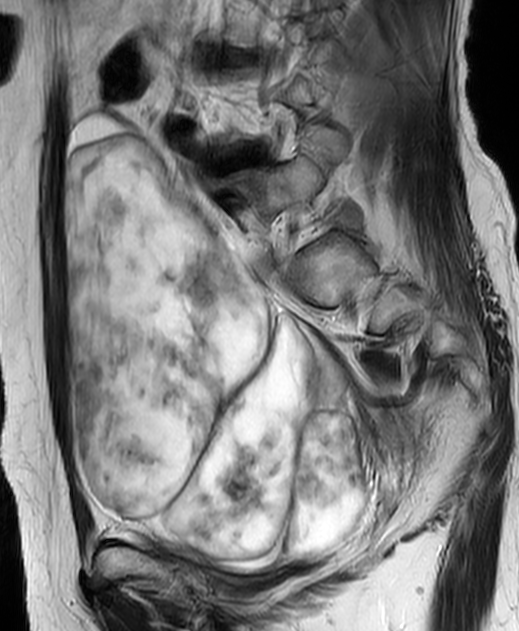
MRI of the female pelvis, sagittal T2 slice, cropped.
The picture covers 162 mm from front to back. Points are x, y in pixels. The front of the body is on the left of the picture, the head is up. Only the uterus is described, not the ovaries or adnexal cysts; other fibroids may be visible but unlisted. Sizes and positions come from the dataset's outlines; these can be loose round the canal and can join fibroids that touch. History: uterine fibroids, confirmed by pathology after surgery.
This image runs through fibroid tissue at the edge of the uterus. A 15.6 x 8.9 cm leiomyoma is seen. It has heterogeneous T2 signal.